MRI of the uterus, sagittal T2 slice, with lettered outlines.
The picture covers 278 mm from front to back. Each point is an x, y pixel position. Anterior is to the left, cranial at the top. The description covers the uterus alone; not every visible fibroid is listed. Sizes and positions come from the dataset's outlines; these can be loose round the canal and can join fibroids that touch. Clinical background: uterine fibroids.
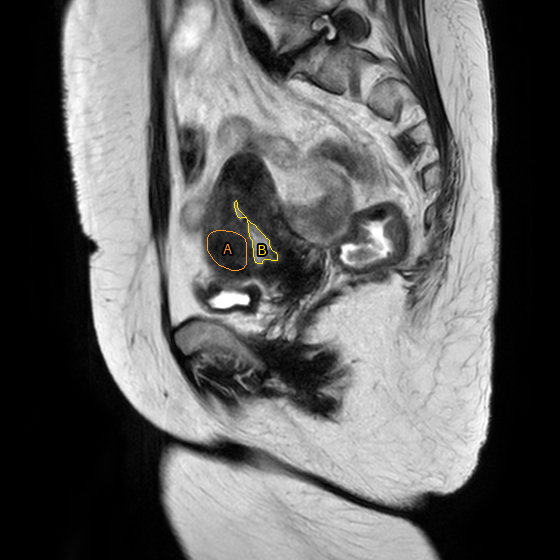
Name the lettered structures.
A: fibroid 1
B: endometrium
The plane lies through the body of the uterus and its endometrium. This slice shows at least two fibroids. Fibroid 1 at (228, 249): 24 x 19 mm, in the anterior body just above the isthmus. Fibroid 2 at (242, 171): 20 x 20 mm, intramural/subserosal, in the fundus. Both are hypointense to the myometrium on T2. This slice cuts fibroid 1 off-center.